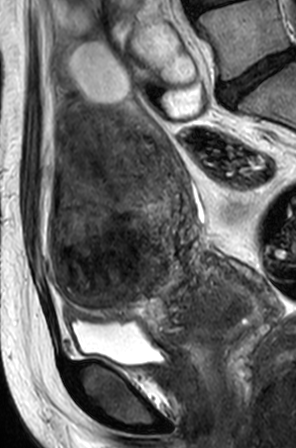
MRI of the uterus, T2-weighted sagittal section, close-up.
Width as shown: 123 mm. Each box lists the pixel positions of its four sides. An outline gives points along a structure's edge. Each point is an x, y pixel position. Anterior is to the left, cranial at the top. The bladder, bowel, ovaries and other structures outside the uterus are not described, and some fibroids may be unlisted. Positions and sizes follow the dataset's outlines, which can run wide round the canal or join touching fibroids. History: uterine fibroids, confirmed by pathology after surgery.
This image runs through the lateral part of the uterus, away from the endometrium. A fibroid measures 4.3 x 3.8 cm. This slice cuts it off-center.
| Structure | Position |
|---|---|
| uterus with any fibroids (part 1) | outline (78, 102) (150, 114) (172, 140) (190, 179) (199, 224) (196, 248) (174, 279) (140, 301) (100, 306) (78, 302) (63, 291) (54, 266) (49, 225) (56, 113) |
| uterus with any fibroids (part 2) | outline (210, 289) (239, 293) (252, 301) (251, 314) (234, 328) (224, 331) (196, 330) (184, 324) (179, 314) (180, 304) (189, 294) |
| fibroid | outline (87, 205) (110, 210) (137, 231) (136, 277) (122, 294) (113, 298) (84, 299) (71, 292) (64, 285) (57, 263) (55, 239) (62, 212) (72, 206) |